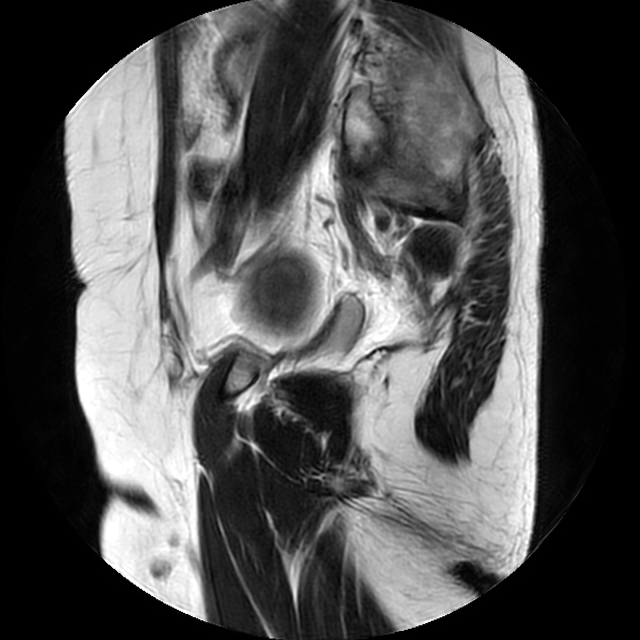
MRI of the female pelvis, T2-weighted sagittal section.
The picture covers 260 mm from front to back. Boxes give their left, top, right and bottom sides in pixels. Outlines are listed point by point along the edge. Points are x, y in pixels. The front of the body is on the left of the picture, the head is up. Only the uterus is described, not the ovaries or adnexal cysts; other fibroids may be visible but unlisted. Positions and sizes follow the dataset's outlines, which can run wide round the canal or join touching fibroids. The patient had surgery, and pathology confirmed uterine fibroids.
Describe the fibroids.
A 43 x 36 mm fibroid is seen. This slice cuts it off-center. It is heterogeneous on T2, with areas of lower and higher signal.
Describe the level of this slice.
The plane lies through fibroid tissue at the edge of the uterus.
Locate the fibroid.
Box left=231, top=248, right=323, bottom=335.